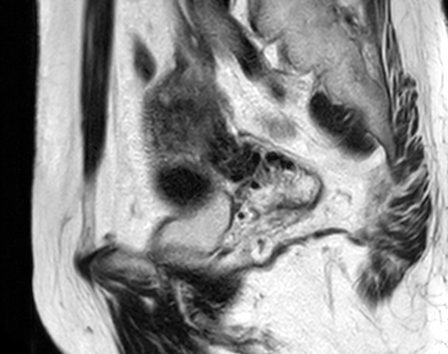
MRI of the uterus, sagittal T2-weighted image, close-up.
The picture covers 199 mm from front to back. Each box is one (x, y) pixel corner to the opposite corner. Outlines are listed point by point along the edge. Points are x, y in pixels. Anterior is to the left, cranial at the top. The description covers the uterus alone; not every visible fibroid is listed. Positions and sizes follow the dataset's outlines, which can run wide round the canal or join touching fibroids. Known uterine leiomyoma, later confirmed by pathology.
The plane lies through the lateral part of the uterus. There is a 24 x 17 mm myoma. On T2 it is hypointense relative to the myometrium.
The uterus occupies outline 169,78 199,79 214,85 234,111 208,158 215,190 188,215 172,214 152,193 143,143 142,106 147,89.
The myoma lies at outline 174,168 202,174 208,180 207,192 189,203 179,204 169,199 158,184 158,172.